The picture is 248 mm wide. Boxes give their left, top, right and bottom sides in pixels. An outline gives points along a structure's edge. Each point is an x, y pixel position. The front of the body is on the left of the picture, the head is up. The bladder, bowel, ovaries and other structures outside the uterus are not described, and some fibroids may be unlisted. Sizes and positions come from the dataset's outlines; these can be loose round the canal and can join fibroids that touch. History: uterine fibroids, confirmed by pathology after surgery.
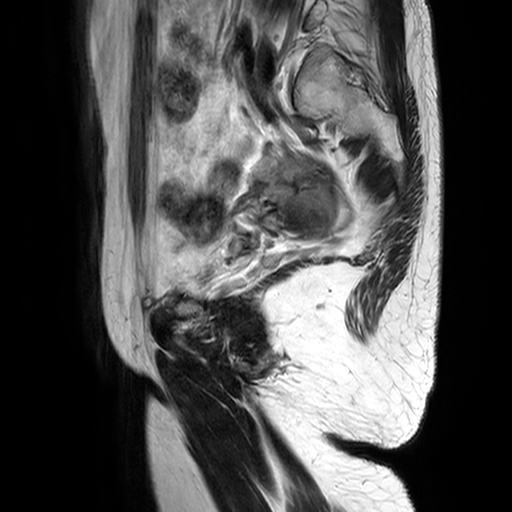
MRI of the pelvis, sagittal T2-weighted image.
The slice passes through the lateral part of the uterus.
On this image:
- Whole uterus: box left=251, top=146, right=337, bottom=238